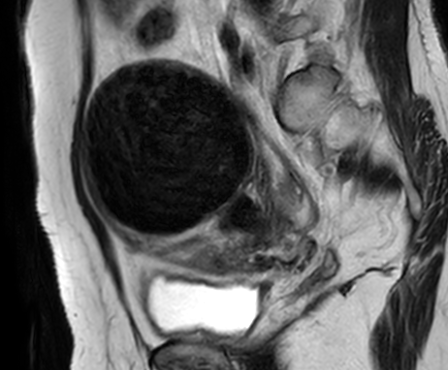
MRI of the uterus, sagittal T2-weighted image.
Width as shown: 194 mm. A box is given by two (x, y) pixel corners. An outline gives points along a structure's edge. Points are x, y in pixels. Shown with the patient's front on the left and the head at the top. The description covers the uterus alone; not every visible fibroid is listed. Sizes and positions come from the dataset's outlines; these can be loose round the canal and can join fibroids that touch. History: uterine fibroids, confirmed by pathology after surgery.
This image runs through the lateral part of the uterus. Two fibroids are recorded on this image. Fibroid 1: 78 x 74 mm, intramural/subserosal. Fibroid 2: 20 x 17 mm, intramural. Both are hypointense to the myometrium on T2. Fibroid 1 lies mostly within the myometrium and has a subserosal part.
[{"name": "whole uterus", "at": "box (82, 58)-(317, 275)"}, {"name": "fibroid 1", "at": "box (84, 58)-(255, 235)"}, {"name": "fibroid 2", "at": "box (220, 195)-(263, 232)"}]